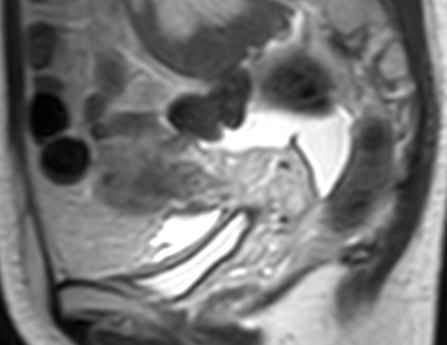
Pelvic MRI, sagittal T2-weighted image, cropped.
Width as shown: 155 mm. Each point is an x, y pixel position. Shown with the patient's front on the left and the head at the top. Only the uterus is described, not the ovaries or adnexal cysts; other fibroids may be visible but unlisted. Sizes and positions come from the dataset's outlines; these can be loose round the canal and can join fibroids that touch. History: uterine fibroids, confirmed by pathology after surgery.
Level: through the lateral part of the uterus, away from the endometrium.
The myometrium is seen at (129, 181).